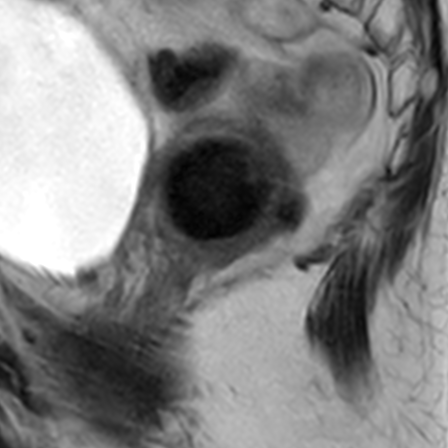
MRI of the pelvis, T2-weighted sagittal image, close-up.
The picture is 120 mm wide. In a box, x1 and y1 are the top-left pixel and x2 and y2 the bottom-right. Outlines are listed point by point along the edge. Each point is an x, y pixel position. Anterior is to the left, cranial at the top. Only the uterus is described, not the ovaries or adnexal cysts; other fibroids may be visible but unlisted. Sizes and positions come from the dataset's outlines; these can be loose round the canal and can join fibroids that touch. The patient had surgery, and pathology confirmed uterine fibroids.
The plane lies through the lateral part of the uterus. At least two myomas are seen. Myoma 1: 3.1 x 2.7 cm, intramural, T2 hypointense to the myometrium. Myoma 2: 9 x 7 mm, intramural/subserosal.
[{"name": "uterus", "at": "box x1=125 y1=112 x2=308 y2=284"}, {"name": "myoma 1", "at": "box x1=164 y1=140 x2=278 y2=243"}, {"name": "myoma 2", "at": "box x1=277 y1=200 x2=302 y2=229"}]